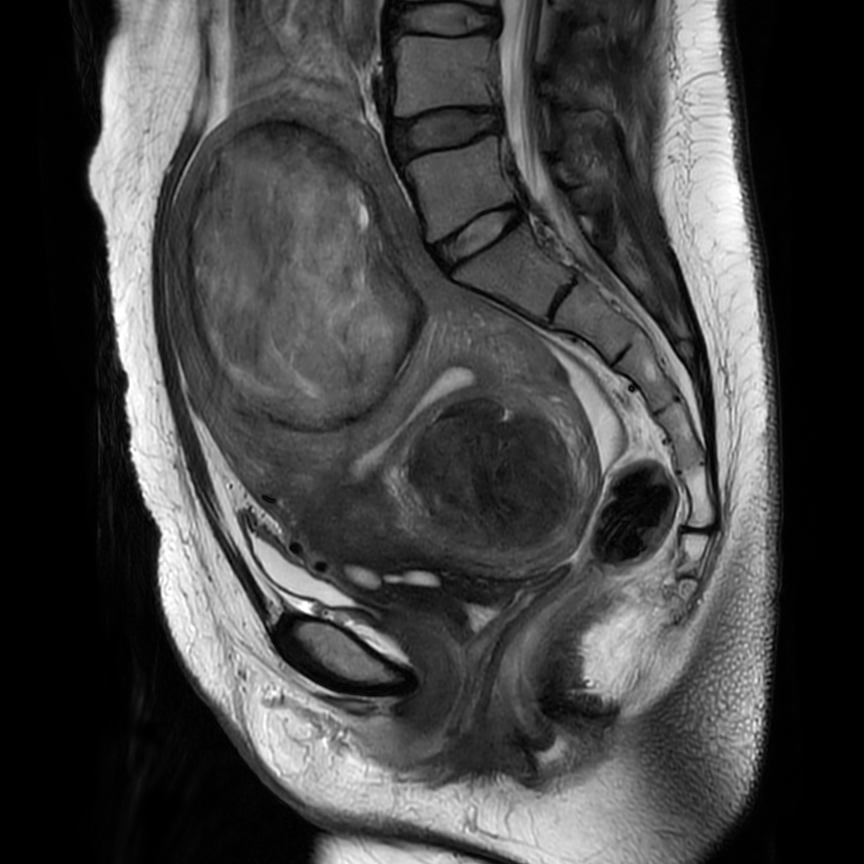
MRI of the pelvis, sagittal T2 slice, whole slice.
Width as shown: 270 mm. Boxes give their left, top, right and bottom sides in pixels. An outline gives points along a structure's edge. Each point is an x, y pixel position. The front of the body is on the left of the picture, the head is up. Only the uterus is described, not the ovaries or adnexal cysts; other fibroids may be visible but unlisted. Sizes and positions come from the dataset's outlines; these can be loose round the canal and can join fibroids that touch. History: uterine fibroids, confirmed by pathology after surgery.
The plane lies along the endocervical canal and up the endometrial canal. The uterus is 182 x 112 mm on this image, fibroids included. This slice shows at least two fibroids. Fibroid 1: 99 x 70 mm, intramural. Fibroid 2: 55 x 49 mm, in the posterior body, T2 hypointense to the myometrium. The endometrium is about 6 mm thick on this image. There are nabothian cysts, up to 18 mm.
[{"name": "uterus with any fibroids", "at": "outline (281, 93) (335, 106) (377, 134) (435, 273) (542, 340) (569, 383) (597, 456) (596, 506) (573, 549) (561, 562) (521, 573) (506, 608) (467, 641) (455, 641) (417, 608) (377, 600) (298, 556) (242, 489) (189, 392) (167, 301) (174, 203) (208, 136) (249, 102)"}, {"name": "endometrial canal", "at": "outline (452, 366) (464, 366) (470, 370) (474, 376) (474, 383) (436, 397) (400, 429) (364, 475) (351, 474) (353, 462) (392, 435) (443, 373)"}, {"name": "endocervical canal", "at": "box left=461, top=602, right=496, bottom=630"}, {"name": "fibroid 1", "at": "outline (268, 124) (307, 129) (350, 160) (370, 193) (387, 251) (422, 307) (422, 336) (402, 376) (359, 420) (327, 432) (281, 426) (240, 396) (209, 357) (192, 291) (192, 231) (208, 167) (229, 139)"}, {"name": "fibroid 2", "at": "outline (469, 398) (531, 413) (561, 438) (576, 499) (551, 538) (520, 551) (479, 554) (455, 547) (424, 519) (410, 482) (414, 438)"}, {"name": "nabothian cyst 1", "at": "box left=345, top=565, right=378, bottom=587"}, {"name": "nabothian cyst 2", "at": "box left=383, top=571, right=438, bottom=585"}]